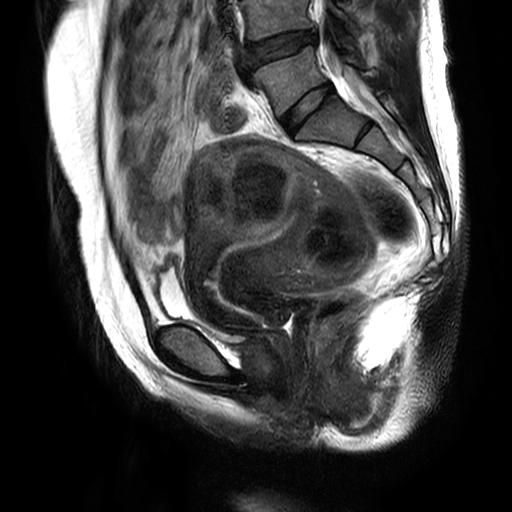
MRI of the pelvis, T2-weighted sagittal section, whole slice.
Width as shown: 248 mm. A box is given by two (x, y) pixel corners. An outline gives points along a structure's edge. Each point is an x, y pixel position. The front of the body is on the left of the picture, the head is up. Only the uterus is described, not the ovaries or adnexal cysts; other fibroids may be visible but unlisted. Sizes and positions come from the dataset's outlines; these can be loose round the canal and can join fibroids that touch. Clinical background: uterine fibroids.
Level: along the endocervical canal and up the endometrial canal. Retroverted uterus. In this plane the uterus measures 100 x 94 mm, myomas included. At least three myomas are seen. Myoma 1: 34 x 33 mm, intramural, at the posterior fundus, heterogeneous T2 signal. Myoma 2: 37 x 30 mm, intramural, in the anterior body just below the fundus, T2 hypointense to the myometrium. Myoma 3: 17 x 12 mm, intramural, in the anterior uterine body, T2 hypointense to the myometrium.
The whole uterus lies at box (186, 139)-(376, 331).
The endometrial and endocervical canal occupies outline (291, 213) (296, 213) (293, 219) (273, 238) (227, 253) (215, 275) (222, 298) (261, 318) (265, 331) (250, 317) (224, 305) (217, 298) (215, 290) (204, 285) (204, 282) (212, 279) (210, 271) (217, 265) (220, 256) (225, 251) (272, 234) (282, 226).
Myoma 1: box (300, 209)-(369, 276).
Myoma 2 is seen at box (232, 152)-(287, 223).
Myoma 3 is seen at box (204, 177)-(223, 210).